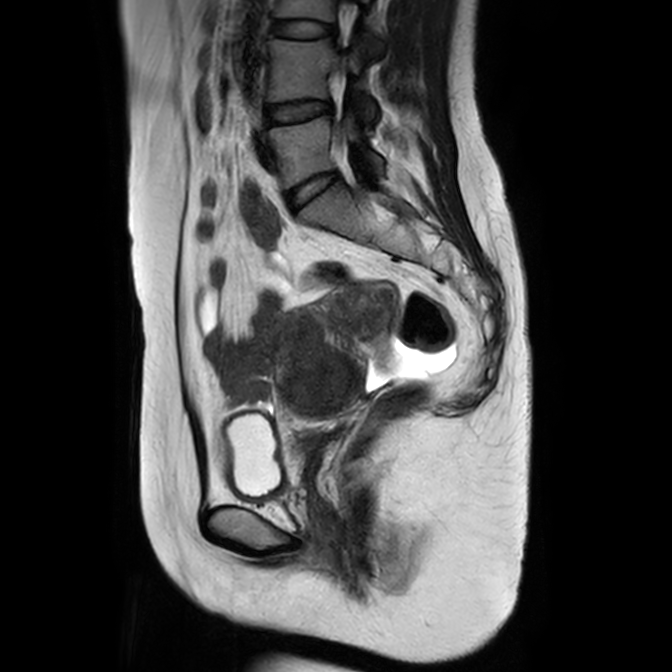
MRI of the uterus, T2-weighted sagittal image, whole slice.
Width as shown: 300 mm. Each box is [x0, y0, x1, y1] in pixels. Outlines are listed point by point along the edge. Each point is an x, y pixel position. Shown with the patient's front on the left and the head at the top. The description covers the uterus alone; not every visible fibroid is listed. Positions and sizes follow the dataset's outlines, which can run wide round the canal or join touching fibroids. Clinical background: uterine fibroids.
This image runs through the lateral part of the uterus, away from the endometrium. There is a 5.0 x 3.8 cm fibroid. It is hypointense to the myometrium on T2.